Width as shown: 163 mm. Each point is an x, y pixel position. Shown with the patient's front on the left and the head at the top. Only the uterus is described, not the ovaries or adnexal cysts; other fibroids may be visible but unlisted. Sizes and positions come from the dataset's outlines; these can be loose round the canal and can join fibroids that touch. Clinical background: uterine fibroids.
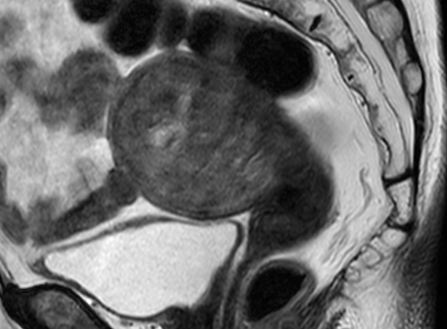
MRI of the female pelvis, sagittal T2 slice.
Findings: Level: through the myometrium beside the endometrial canal. There is a 6.3 x 5.3 cm fibroid. It has heterogeneous T2 signal.
Impression: Uterine fibroid, 6.3 x 5.3 cm in this plane.